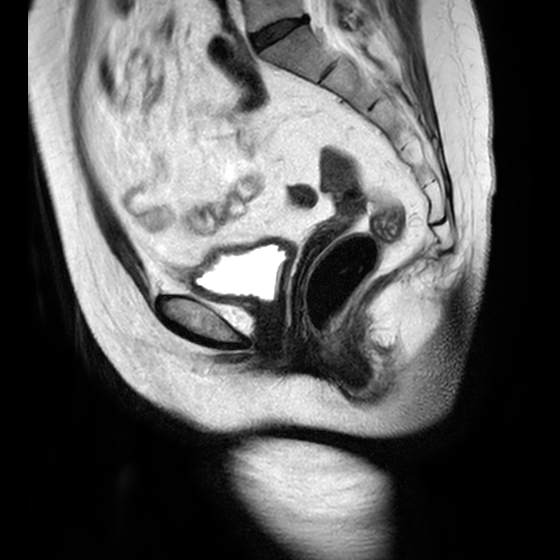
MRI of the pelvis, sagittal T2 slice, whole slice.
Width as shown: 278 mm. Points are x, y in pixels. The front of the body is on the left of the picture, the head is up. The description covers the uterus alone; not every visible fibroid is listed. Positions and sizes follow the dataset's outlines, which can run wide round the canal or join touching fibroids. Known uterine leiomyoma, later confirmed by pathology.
The slice passes through the lateral part of the uterus, away from the endometrium. An intramural fibroid measures 8 x 5 mm.
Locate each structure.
The myometrium is seen at (340, 171).
Fibroid: (349, 193).